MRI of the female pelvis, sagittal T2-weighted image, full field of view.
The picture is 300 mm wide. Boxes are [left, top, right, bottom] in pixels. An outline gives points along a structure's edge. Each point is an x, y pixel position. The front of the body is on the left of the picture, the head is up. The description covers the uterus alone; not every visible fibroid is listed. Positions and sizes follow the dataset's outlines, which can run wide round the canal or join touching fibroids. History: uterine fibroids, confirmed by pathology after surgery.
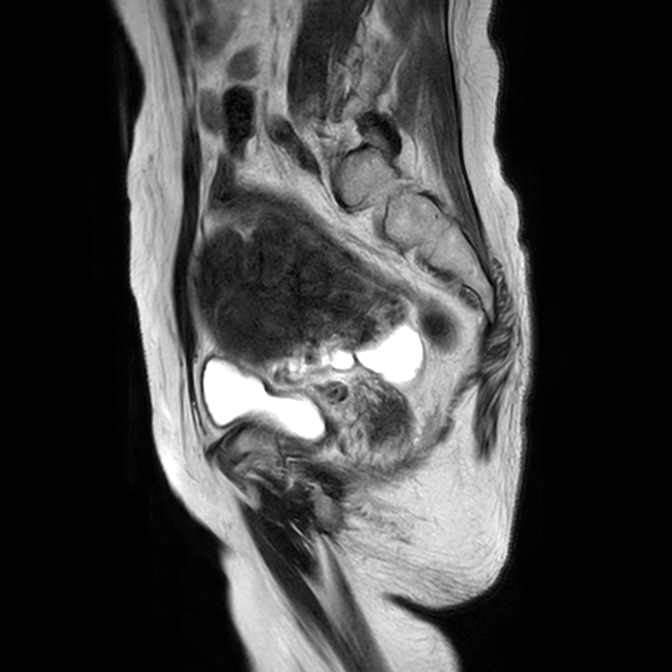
The slice passes through the lateral part of the uterus, away from the endometrium. A 6.9 x 6.3 cm fibroid is seen. It is hypointense to the myometrium on T2.
Uterus (part 1): outline 263,209 309,225 363,278 401,294 405,317 355,347 325,339 258,365 218,349 200,320 193,285 197,247 224,223 247,240.
Uterus (part 2): outline 387,397 398,398 403,409 404,420 402,426 394,434 388,435 373,449 370,446 367,430 369,417 373,407.
The fibroid occupies outline 264,212 283,216 307,246 325,255 331,288 319,306 303,309 291,356 257,365 231,358 216,347 200,320 193,273 197,247 212,229 231,224 249,240.